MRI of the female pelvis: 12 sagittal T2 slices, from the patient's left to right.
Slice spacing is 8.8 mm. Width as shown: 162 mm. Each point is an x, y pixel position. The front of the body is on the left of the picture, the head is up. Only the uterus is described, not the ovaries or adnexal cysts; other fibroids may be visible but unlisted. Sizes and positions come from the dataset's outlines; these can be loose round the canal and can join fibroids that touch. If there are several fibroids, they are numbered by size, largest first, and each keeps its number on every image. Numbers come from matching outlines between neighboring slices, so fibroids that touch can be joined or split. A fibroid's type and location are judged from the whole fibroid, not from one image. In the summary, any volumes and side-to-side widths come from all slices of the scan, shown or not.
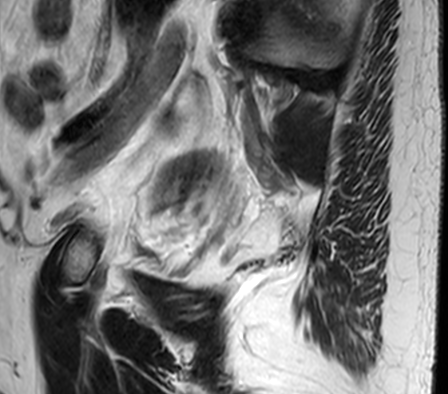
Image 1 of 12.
The slice passes through fibroid tissue at the edge of the uterus. One leiomyoma is recorded on this image. Leiomyoma 1 at (179, 177): 35 x 17 mm, in the left lateral body and isthmus. This slice cuts leiomyoma 1 off-center.
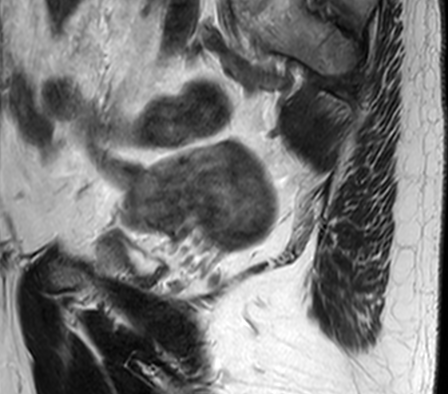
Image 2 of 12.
The slice passes through a fibroid, away from the endometrium. At least one leiomyoma is seen. Leiomyoma 1 at (225, 189): 58 x 41 mm, in the left lateral body and isthmus.
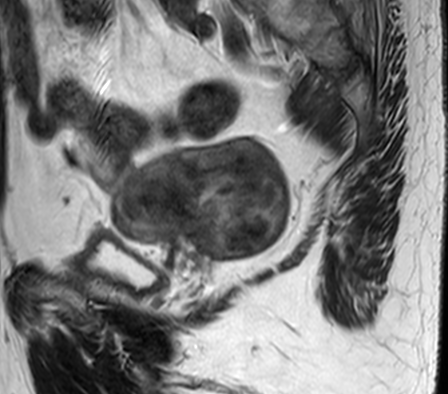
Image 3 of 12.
The slice passes through fibroid tissue at the edge of the uterus. At least one leiomyoma is seen. Leiomyoma 1 at (229, 199): 65 x 46 mm, in the left lateral body and isthmus.
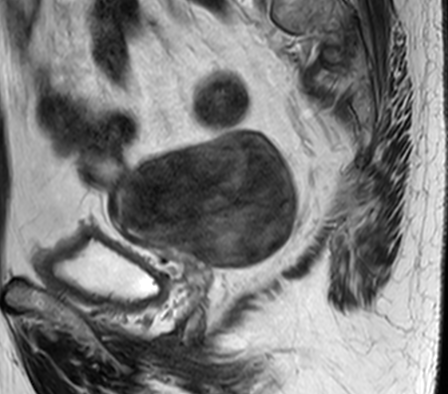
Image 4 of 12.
The plane lies through a fibroid, away from the endometrium. One leiomyoma is recorded on this image. Leiomyoma 1 at (229, 203): 68 x 51 mm, in the left lateral body and isthmus.
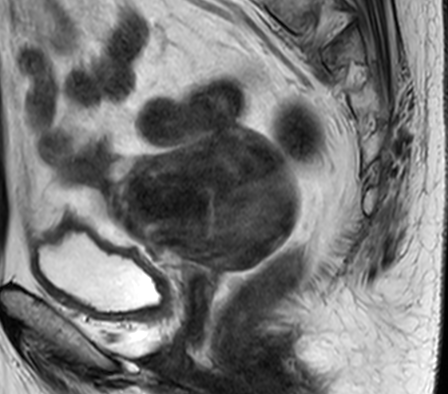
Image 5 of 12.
The slice passes through fibroid tissue at the edge of the uterus. At least one leiomyoma is seen. Leiomyoma 1 at (226, 201): 70 x 52 mm, in the left lateral body and isthmus.
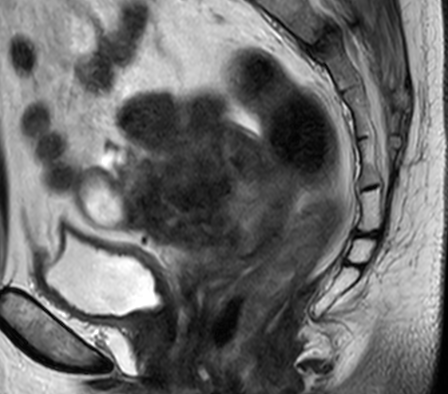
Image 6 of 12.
Level: through the left lateral part of the uterus. At least one leiomyoma is seen. Leiomyoma 1 at (221, 195): 63 x 49 mm, in the left lateral body and isthmus.
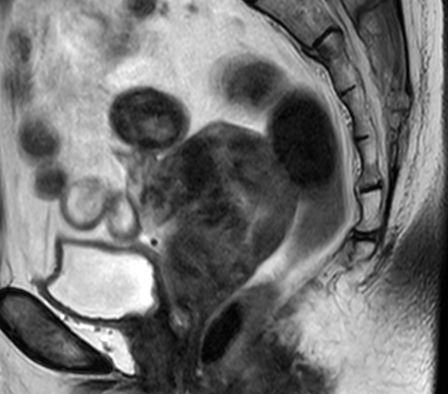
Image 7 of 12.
The plane lies through the left lateral part of the uterus. At least one leiomyoma is seen. Leiomyoma 1 at (225, 185): 57 x 49 mm, in the left lateral body and isthmus.
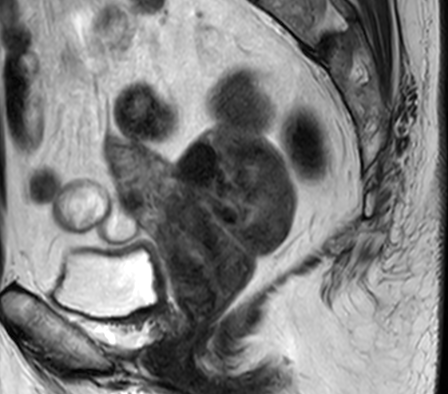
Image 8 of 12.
The slice passes through the cervix and its canal but beside the endometrium. This slice shows at least two leiomyomas. Leiomyoma 1 at (241, 175): 51 x 34 mm, in the left lateral body and isthmus. Leiomyoma 4 at (133, 201): 9 x 8 mm, intramural/subserosal, in the anterior body.
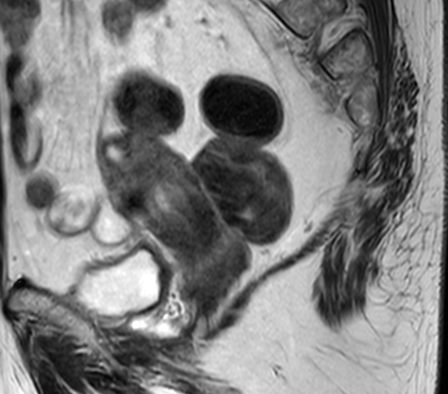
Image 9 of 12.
The plane lies through the body of the uterus and its endometrium. Two leiomyomas are recorded on this image. Leiomyoma 1 at (250, 189): 44 x 29 mm, in the left lateral body and isthmus. Leiomyoma 4 at (134, 201): 9 x 8 mm, intramural/subserosal, in the anterior uterine body.
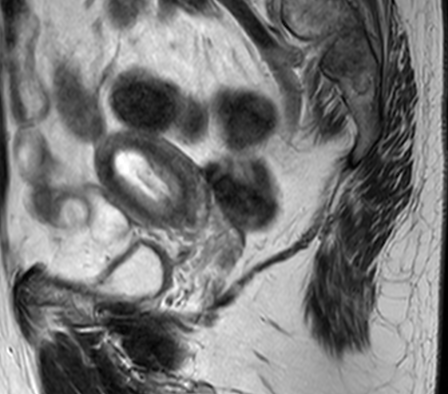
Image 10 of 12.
The slice passes through the body of the uterus and its endometrium. One leiomyoma is recorded on this image. Leiomyoma 1 at (249, 191): 33 x 25 mm, in the left lateral body and isthmus.
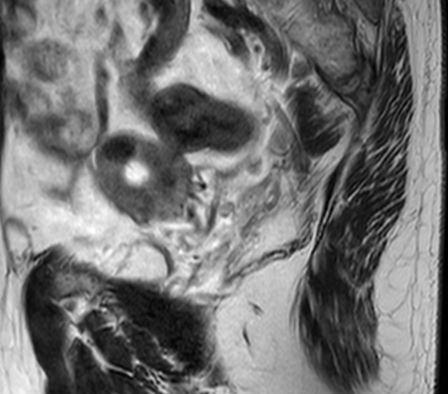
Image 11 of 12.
Level: through the body of the uterus and its endometrium. Two leiomyomas are recorded on this image. Leiomyoma 2 at (167, 177): 5 x 5 mm. Leiomyoma 3 at (119, 149): 12 x 9 mm, T2 hypointense to the myometrium.
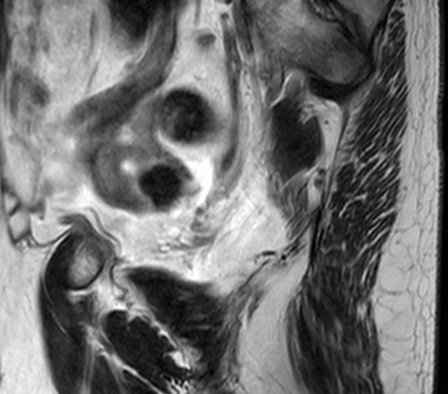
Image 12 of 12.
The plane lies through the myometrium, at the margin of the endometrial canal. At least one leiomyoma is seen. Leiomyoma 2 at (161, 183): 17 x 15 mm, intramural, T2 hypointense to the myometrium.
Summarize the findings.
There are at least four leiomyomas. Leiomyoma 1, the largest (image 5): 70 x 52 mm, in the left lateral body and isthmus. Leiomyoma 2 (image 12): 17 x 15 mm, intramural, T2 hypointense to the myometrium. Leiomyoma 3 (image 11): 12 x 9 mm, T2 hypointense to the myometrium. Total leiomyoma volume is about 144 mL.